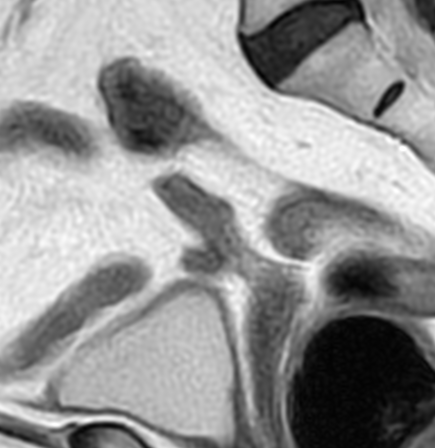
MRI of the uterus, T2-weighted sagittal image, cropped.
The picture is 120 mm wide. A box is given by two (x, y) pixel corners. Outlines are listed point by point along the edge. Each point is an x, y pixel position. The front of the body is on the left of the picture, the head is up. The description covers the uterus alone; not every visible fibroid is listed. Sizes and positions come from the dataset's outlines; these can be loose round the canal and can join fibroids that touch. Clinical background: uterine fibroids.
Level: through the lateral part of the uterus.
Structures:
- Uterus with any fibroids (part 1): box (154, 177)-(228, 244)
- Uterus with any fibroids (part 2): box (249, 277)-(294, 348)